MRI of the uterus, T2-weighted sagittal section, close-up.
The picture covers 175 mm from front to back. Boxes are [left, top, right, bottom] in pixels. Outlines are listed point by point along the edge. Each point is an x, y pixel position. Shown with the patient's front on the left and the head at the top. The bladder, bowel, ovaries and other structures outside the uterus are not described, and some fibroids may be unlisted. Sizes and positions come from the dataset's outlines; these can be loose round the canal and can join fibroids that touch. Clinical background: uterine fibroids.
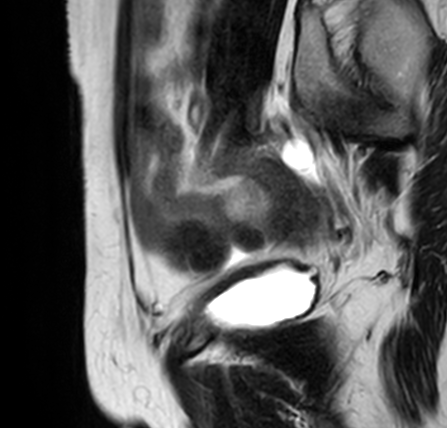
Findings: This image runs through a fibroid, away from the endometrium. At least three myomas are seen. Myoma 1: 26 x 23 mm. Myoma 2: 25 x 22 mm, T2 hypointense to the myometrium. Myoma 3: 15 x 11 mm, T2 hypointense to the myometrium. Myoma 1 is larger on neighboring slices.
On this image:
- Myoma 1: outline 294,188 312,189 330,207 331,227 321,237 283,242 270,236 266,222 271,202 275,195
- Myoma 2: outline 184,221 213,227 224,242 226,257 221,265 204,271 180,271 167,266 166,241
- Myoma 3: outline 240,222 249,223 264,235 262,249 243,252 232,241 231,231 233,226
Impression: Uterine myomas; the largest on this image measures 26 x 23 mm.